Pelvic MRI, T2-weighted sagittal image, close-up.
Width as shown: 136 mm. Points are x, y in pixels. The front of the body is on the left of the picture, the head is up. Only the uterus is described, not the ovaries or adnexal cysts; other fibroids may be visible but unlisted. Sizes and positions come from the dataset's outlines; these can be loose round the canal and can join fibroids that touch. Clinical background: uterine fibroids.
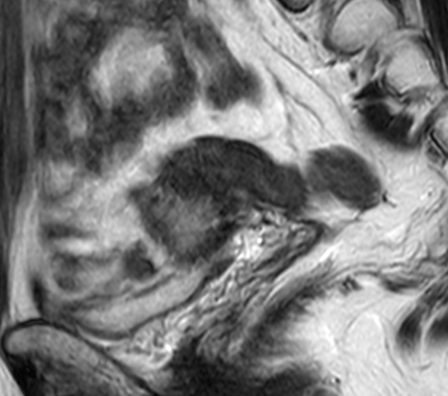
The plane lies through the lateral part of the uterus, away from the endometrium.
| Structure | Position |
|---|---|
| myometrium | (187, 218) |